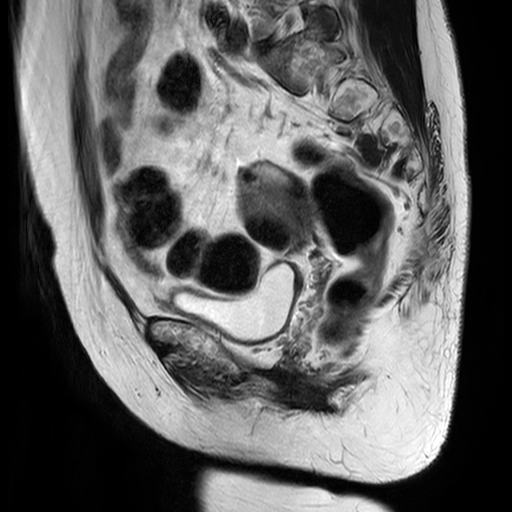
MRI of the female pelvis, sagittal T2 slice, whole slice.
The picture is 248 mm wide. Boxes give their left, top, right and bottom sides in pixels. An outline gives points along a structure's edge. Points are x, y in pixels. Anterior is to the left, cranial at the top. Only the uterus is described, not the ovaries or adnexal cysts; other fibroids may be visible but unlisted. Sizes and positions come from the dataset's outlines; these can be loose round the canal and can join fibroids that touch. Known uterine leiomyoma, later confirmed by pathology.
This image runs through the lateral part of the uterus. Three fibroids are recorded on this image. Fibroid 1 at (271, 234): 24 x 14 mm, intramural/subserosal, T2 hypointense to the myometrium. Fibroid 2 at (248, 176): 7 x 5 mm, intramural. Fibroid 3 at (298, 191): 5 x 5 mm, intramural. Fibroid 1 lies mostly within the myometrium and has a subserosal part.